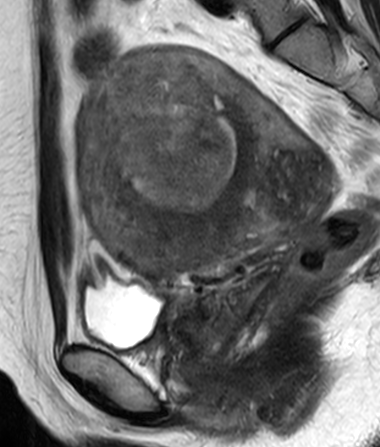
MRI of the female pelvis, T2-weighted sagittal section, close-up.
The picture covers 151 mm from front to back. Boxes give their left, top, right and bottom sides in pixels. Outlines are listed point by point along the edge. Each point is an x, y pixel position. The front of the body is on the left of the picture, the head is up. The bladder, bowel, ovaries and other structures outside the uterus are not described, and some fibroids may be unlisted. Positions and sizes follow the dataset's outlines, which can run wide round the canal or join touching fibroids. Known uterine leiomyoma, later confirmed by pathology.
Findings: The slice passes through the body of the uterus and its endometrium. This slice shows at least three leiomyomas. Leiomyoma 1 at (164, 126): 60 x 45 mm, submucosal, T2 isointense to the myometrium. Leiomyoma 2 at (298, 178): 30 x 29 mm, T2 hypointense to the myometrium. Leiomyoma 3 at (202, 249): 27 x 18 mm, intramural, T2 isointense to the myometrium. Leiomyoma 1 borders the endometrium but lies partly within the myometrium.
Impression: Uterine leiomyomas; the largest on this image measures 60 x 45 mm.